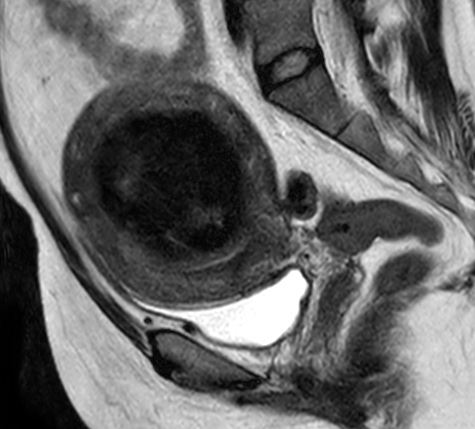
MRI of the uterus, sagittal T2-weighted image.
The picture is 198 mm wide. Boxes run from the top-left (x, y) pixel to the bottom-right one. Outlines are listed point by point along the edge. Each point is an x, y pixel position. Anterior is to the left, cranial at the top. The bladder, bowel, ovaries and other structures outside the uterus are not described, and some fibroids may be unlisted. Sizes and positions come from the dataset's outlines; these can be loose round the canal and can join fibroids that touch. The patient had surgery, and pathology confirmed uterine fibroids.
The slice passes through the body of the uterus and its endometrium. There is a 73 x 64 mm myoma in the posterior body. On T2 it is hypointense relative to the myometrium.
[{"name": "uterus with any fibroids", "at": "outline 154,81 209,85 228,95 252,120 274,162 290,231 289,256 272,274 220,301 160,303 138,296 82,236 66,204 64,151 78,118 104,91"}, {"name": "endometrial canal", "at": "outline 238,248 240,248 240,249 236,254 231,258 225,261 218,262 200,269 194,269 193,270 188,270 187,271 179,271 185,270 189,268 193,268 199,266 204,263 216,259 223,258 230,254 235,249"}, {"name": "myoma", "at": "outline 170,108 200,108 219,123 236,150 250,195 247,232 222,253 200,260 161,260 136,247 103,218 95,188 95,145 106,133 130,118"}]